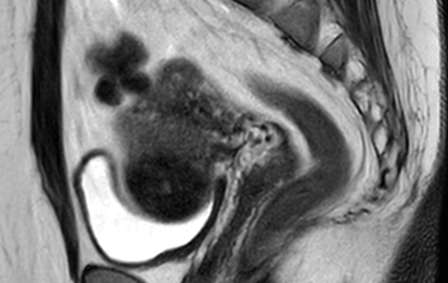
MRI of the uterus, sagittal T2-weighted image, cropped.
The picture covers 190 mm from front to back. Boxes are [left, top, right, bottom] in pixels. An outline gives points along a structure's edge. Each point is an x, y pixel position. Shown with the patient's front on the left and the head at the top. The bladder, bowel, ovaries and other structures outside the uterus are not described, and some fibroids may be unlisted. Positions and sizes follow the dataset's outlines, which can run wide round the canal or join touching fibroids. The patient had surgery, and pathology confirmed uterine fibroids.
Findings: Level: through the lateral part of the uterus, away from the endometrium. A leiomyoma measures 39 x 31 mm. On T2 it is hypointense relative to the myometrium.
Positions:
- Uterus with any fibroids: box [109, 60, 246, 220]
- Leiomyoma: box [124, 148, 211, 220]
Impression: Uterine leiomyoma, 39 x 31 mm in this plane.